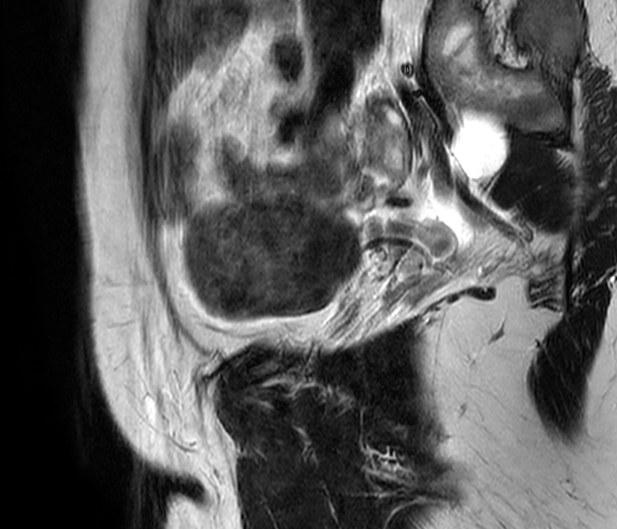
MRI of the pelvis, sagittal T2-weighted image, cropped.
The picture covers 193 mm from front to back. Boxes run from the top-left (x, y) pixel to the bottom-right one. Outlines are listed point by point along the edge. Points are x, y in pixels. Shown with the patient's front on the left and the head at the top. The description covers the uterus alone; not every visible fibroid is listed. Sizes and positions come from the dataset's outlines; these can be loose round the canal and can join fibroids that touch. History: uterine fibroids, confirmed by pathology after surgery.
This image runs through a fibroid, away from the endometrium. There is a 5.5 x 4.3 cm leiomyoma.